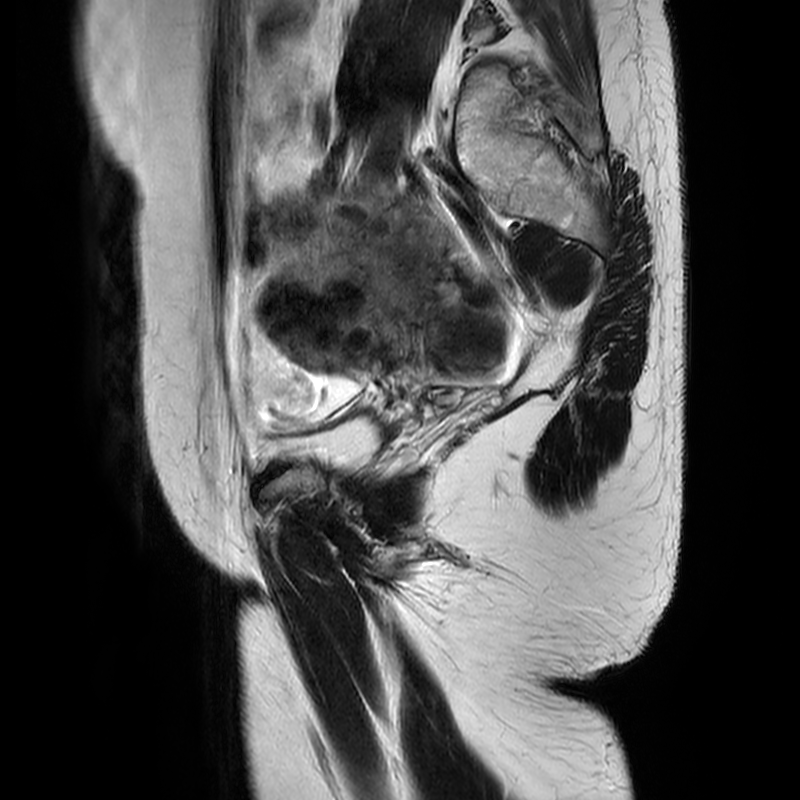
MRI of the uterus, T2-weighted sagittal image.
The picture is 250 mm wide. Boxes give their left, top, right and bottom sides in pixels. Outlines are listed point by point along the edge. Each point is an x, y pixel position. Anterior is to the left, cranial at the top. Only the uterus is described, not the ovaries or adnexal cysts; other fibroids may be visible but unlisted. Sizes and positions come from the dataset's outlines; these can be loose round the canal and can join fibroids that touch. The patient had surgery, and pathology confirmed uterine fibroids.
The plane lies through the lateral part of the uterus, away from the endometrium. Seven leiomyomas are recorded on this image. Leiomyoma 1: 33 x 20 mm, T2 hypointense to the myometrium. Leiomyoma 2: 25 x 19 mm, intramural, T2 hypointense to the myometrium. Leiomyoma 3: 12 x 8 mm, intramural, T2 hypointense to the myometrium. Leiomyoma 4: 10 x 9 mm, intramural, T2 hypointense to the myometrium. Leiomyoma 5: 10 x 7 mm, intramural. Leiomyoma 6: 9 x 7 mm, intramural. Leiomyoma 7: 7 x 6 mm, intramural.
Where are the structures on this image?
The uterus is seen at outline (416, 192) (431, 198) (506, 295) (517, 336) (508, 376) (464, 383) (410, 371) (371, 380) (282, 358) (253, 319) (268, 274) (341, 200).
Leiomyoma 1 is seen at outline (275, 283) (308, 286) (316, 297) (322, 284) (344, 283) (357, 289) (366, 302) (355, 315) (337, 316) (329, 313) (336, 331) (343, 338) (333, 345) (322, 346) (291, 327) (273, 334) (270, 328) (272, 324) (263, 312) (261, 297).
Leiomyoma 2 is seen at outline (483, 315) (505, 324) (506, 346) (500, 365) (476, 378) (438, 363) (433, 357) (435, 342) (449, 325) (466, 316).
Leiomyoma 3: box left=460, top=280, right=496, bottom=304.
Leiomyoma 4 occupies box left=342, top=328, right=370, bottom=357.
Leiomyoma 5 occupies box left=335, top=204, right=367, bottom=225.
Leiomyoma 6 lies at box left=368, top=347, right=394, bottom=368.
Leiomyoma 7 lies at box left=371, top=216, right=389, bottom=236.